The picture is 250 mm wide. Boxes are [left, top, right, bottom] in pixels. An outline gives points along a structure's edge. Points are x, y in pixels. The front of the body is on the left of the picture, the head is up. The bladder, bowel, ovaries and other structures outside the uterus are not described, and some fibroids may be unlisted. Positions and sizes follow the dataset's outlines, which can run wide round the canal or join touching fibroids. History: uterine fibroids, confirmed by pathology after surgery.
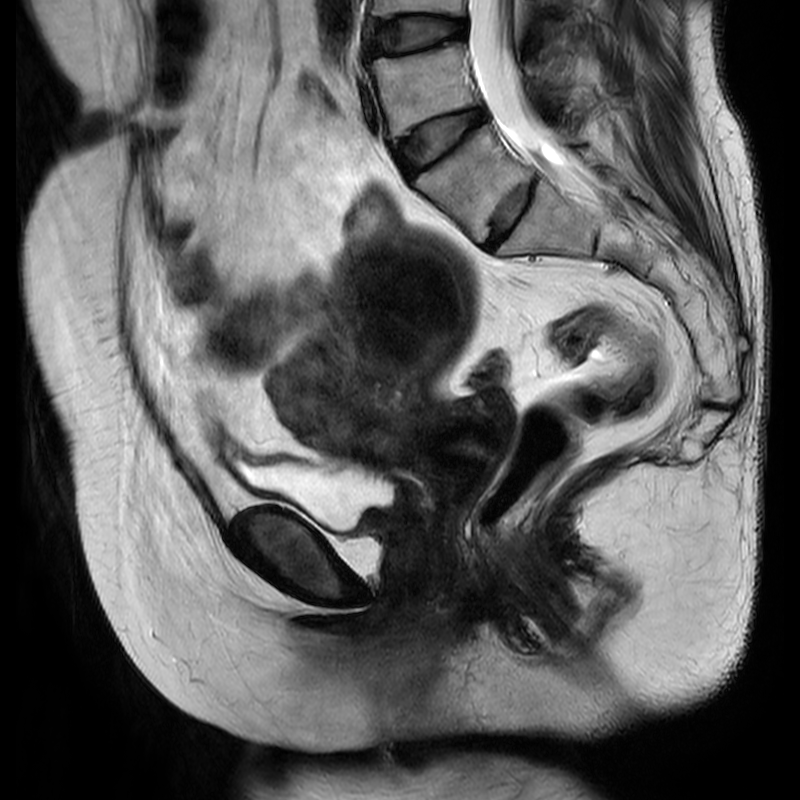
MRI of the uterus, T2-weighted sagittal image, whole slice.
The slice passes through the endocervical canal, with the endometrium out of plane. There is a 41 x 36 mm fibroid. This slice cuts it off-center. On T2 it is hypointense relative to the myometrium.